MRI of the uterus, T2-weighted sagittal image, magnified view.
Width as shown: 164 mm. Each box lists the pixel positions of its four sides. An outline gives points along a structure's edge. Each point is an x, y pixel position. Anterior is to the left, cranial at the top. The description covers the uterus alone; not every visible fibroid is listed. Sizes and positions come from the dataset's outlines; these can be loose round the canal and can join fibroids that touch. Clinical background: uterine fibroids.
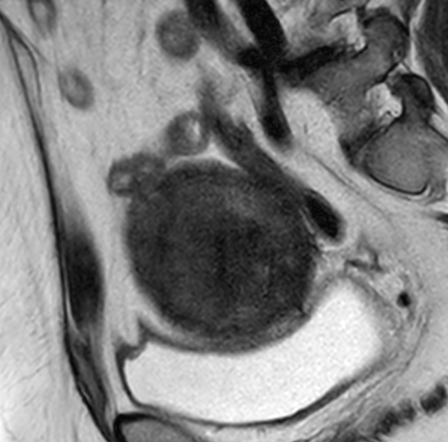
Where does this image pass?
Level: through the lateral part of the uterus, away from the endometrium.
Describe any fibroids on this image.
A 56 x 51 mm fibroid is seen. It is T2 isointense to the myometrium.
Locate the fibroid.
Box left=167, top=179, right=297, bottom=326.